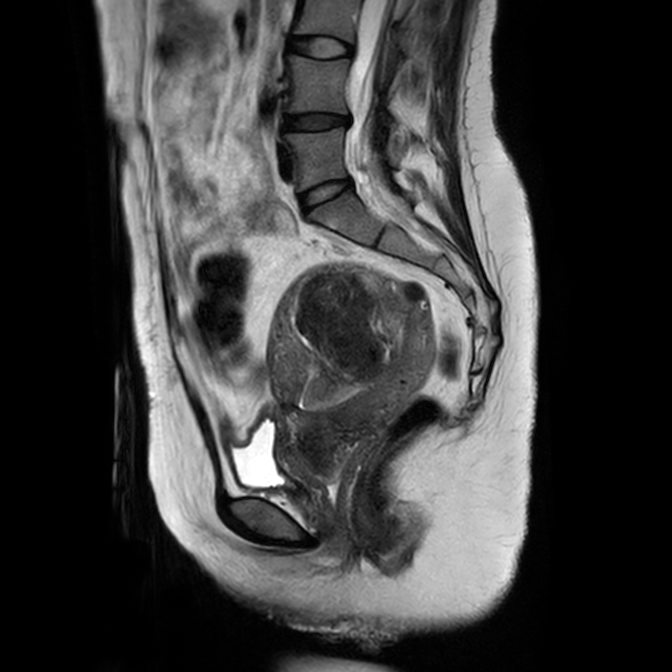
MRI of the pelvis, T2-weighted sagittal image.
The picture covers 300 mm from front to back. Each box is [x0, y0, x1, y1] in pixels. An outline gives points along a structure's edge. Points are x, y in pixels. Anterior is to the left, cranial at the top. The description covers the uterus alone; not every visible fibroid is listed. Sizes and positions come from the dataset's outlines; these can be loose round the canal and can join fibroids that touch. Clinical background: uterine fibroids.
The plane lies through the body of the uterus and its endometrium. A submucosal leiomyoma measures 64 x 52 mm. It borders the endometrium but lies partly within the myometrium.
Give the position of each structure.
The uterus is seen at outline 339,261 381,267 424,293 431,309 434,356 416,390 390,414 345,434 346,463 338,477 313,485 286,458 292,422 273,395 267,336 279,298 294,276 317,264.
The endometrial canal lies at outline 312,372 318,372 318,373 312,376 309,379 304,393 304,406 305,407 318,407 332,403 337,399 346,395 353,385 355,384 367,384 359,391 334,405 316,410 303,409 299,407 299,401 307,377.
The leiomyoma occupies outline 333,271 362,277 380,303 394,339 394,365 381,381 355,383 332,402 305,406 307,387 321,362 298,338 292,312 301,289 317,275.